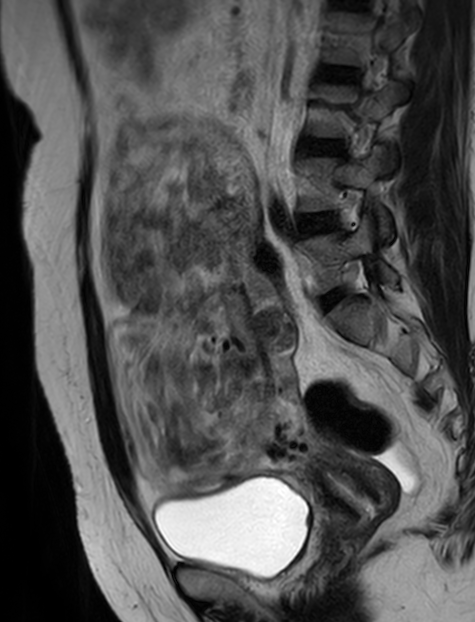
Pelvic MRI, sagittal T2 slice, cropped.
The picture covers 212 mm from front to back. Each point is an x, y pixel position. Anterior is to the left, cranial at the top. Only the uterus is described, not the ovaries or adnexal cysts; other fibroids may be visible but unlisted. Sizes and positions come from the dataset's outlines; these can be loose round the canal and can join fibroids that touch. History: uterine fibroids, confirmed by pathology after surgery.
The plane lies through the cervix and its canal but beside the endometrium. There is a 174 x 101 mm subserosal myoma. It has heterogeneous T2 signal.
[{"name": "cervical stroma", "at": "(371, 480)"}, {"name": "endocervical canal", "at": "(340, 484)"}, {"name": "myoma", "at": "(201, 343)"}]